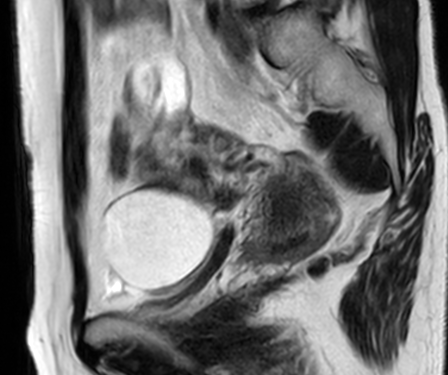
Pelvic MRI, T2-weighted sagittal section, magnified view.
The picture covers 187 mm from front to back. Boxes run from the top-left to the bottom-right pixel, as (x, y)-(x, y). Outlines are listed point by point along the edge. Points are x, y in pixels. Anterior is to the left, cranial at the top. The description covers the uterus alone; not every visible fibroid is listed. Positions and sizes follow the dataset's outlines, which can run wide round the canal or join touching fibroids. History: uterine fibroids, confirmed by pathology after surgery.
The slice passes through the lateral part of the uterus, away from the endometrium.
[{"name": "uterus with any fibroids (part 1)", "at": "outline (288, 151) (307, 155) (326, 175) (342, 220) (330, 241) (310, 256) (266, 263) (251, 253) (249, 235) (266, 182) (285, 169) (282, 157)"}, {"name": "uterus with any fibroids (part 2)", "at": "outline (173, 120) (210, 122) (245, 141) (256, 161) (232, 207) (145, 181) (144, 142)"}]